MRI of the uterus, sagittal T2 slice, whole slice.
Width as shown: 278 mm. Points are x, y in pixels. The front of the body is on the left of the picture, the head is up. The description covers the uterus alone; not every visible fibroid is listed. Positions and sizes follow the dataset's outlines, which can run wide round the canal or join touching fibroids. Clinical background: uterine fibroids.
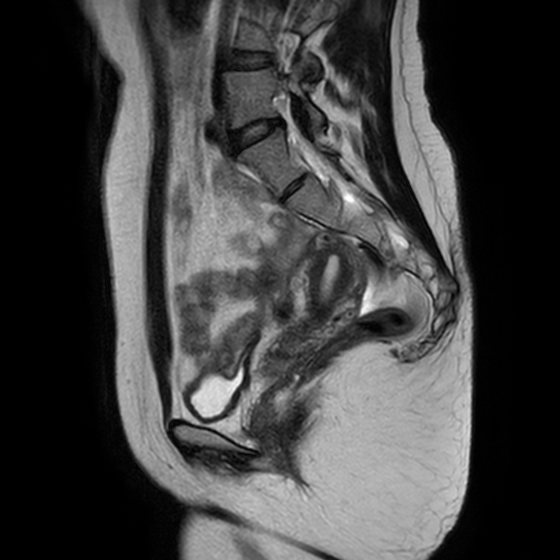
The plane lies through the endometrial canal. Three leiomyomas are recorded on this image. Leiomyoma 1: 1.2 x 1.0 cm, at the anterior isthmus, T2 hypointense to the myometrium. Leiomyoma 2: 4 x 3 mm, intramural, low in the posterior body, near the isthmus. Leiomyoma 3: 4 x 3 mm, intramural, at the fundus. The endometrium is about 6 mm thick on this image.
[{"name": "myometrium", "at": "(301, 284)"}, {"name": "endometrial canal", "at": "(331, 271)"}, {"name": "leiomyoma 1", "at": "(285, 309)"}, {"name": "leiomyoma 2", "at": "(337, 317)"}, {"name": "leiomyoma 3", "at": "(325, 237)"}]